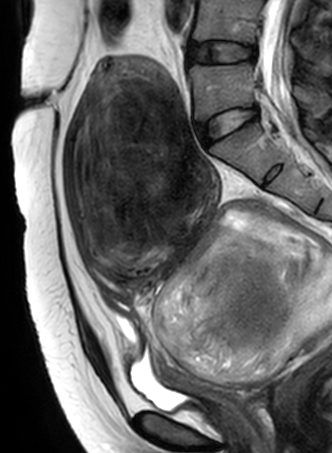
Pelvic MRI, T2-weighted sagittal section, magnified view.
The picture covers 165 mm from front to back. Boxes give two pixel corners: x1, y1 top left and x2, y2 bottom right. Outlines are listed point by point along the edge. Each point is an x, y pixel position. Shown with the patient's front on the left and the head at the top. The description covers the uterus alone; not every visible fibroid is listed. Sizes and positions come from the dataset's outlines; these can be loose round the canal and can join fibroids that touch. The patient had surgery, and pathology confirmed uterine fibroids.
The slice passes through the lateral part of the uterus, away from the endometrium. A fibroid measures 98 x 69 mm.
Uterus with any fibroids: box x1=63 y1=56 x2=221 y2=301.
The fibroid lies at box x1=75 y1=76 x2=211 y2=273.